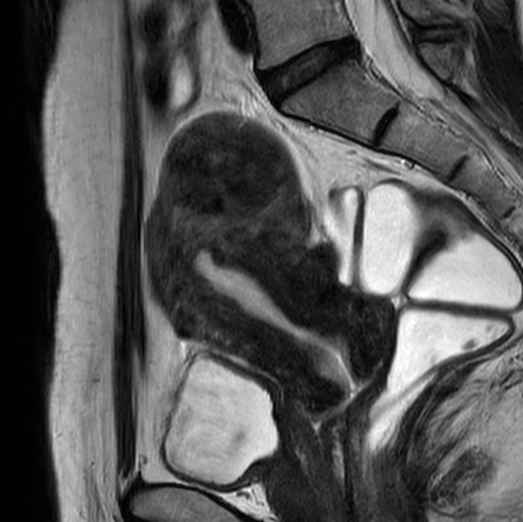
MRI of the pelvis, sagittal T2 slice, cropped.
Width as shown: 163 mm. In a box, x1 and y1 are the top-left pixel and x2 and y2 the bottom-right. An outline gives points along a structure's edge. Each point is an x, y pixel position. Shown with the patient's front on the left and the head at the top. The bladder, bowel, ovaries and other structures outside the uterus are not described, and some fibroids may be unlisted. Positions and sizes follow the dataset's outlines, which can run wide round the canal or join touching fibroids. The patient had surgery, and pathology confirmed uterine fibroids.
Level: along the endocervical canal and up the endometrial canal. Anteverted uterus. The uterus is 100 x 70 mm on this image, fibroids included. This slice shows at least two fibroids. Fibroid 1: 38 x 34 mm, intramural/subserosal, at the posterior fundus. Fibroid 2: 12 x 9 mm, intramural/subserosal, in the anterior uterine body, T2 isointense to the myometrium. Fibroid 1 lies mostly within the myometrium and has a subserosal part. Endometrial thickness is about 8 mm here.
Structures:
- Uterus with any fibroids: box x1=142 y1=114 x2=393 y2=414
- Endometrial and endocervical canal: outline 200,249 209,252 212,266 228,266 234,271 250,275 296,328 342,337 353,375 365,380 346,395 337,381 320,371 308,347 248,314 235,300 220,294 194,270 193,260
- Fibroid 1: box x1=168 y1=119 x2=281 y2=218
- Fibroid 2: box x1=169 y1=303 x2=197 y2=339